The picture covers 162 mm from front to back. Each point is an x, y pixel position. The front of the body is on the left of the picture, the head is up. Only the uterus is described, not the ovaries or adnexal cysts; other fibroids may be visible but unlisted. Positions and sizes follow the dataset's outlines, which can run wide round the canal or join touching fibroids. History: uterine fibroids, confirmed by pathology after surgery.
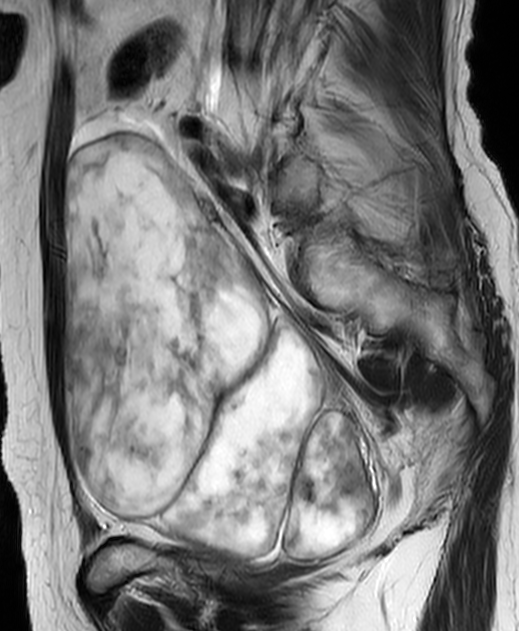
MRI of the pelvis, T2-weighted sagittal image, magnified view.
This image runs through fibroid tissue at the edge of the uterus. A 159 x 85 mm fibroid is seen. It has heterogeneous T2 signal.
[{"name": "fibroid", "at": "(201, 415)"}]